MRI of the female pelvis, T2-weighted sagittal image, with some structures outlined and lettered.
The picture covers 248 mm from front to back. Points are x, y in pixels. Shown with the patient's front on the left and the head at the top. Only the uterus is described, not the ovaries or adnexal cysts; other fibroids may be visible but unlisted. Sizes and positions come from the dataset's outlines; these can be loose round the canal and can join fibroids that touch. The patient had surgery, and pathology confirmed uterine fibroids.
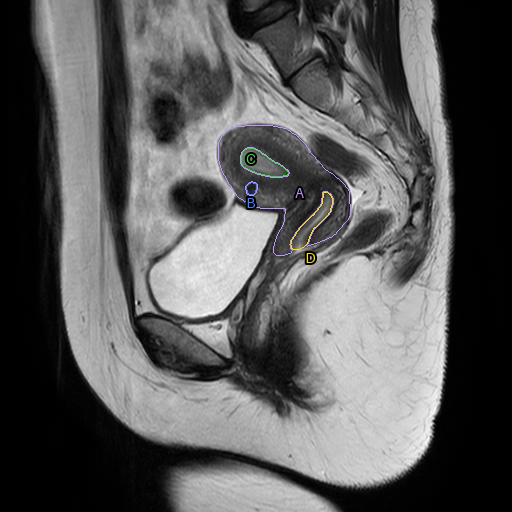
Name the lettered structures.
A: myometrium and cervical stroma
B: fibroid
C: endometrial canal
D: endocervical canal
The plane lies through the endometrial and endocervical canals. The uterus lies anteverted. An intramural fibroid in the anterior uterine body at (251, 188) measures 7 x 6 mm.